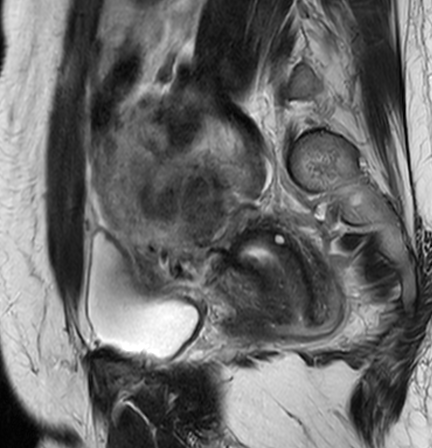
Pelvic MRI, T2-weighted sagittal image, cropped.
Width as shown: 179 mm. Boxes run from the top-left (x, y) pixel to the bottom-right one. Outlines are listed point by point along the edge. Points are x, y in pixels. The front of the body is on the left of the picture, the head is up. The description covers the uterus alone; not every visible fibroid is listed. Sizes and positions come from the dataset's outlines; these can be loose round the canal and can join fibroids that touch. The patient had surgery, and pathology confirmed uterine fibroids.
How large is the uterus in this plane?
In this plane the uterus measures 12.2 x 7.3 cm, fibroids included.
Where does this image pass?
Level: along the endocervical canal and up the endometrial canal.
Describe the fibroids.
At least three fibroids are seen. Fibroid 1 at (203, 201): 3.1 x 1.9 cm, in the posterior body. Fibroid 2 at (184, 126): 2.1 x 1.8 cm, intramural, at the posterior fundus. Fibroid 3 at (160, 206): 1.9 x 1.6 cm, intramural. All are T2 hypointense to the myometrium. This slice cuts fibroid 1 off-center.
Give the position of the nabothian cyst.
Box (276, 235) to (284, 243).